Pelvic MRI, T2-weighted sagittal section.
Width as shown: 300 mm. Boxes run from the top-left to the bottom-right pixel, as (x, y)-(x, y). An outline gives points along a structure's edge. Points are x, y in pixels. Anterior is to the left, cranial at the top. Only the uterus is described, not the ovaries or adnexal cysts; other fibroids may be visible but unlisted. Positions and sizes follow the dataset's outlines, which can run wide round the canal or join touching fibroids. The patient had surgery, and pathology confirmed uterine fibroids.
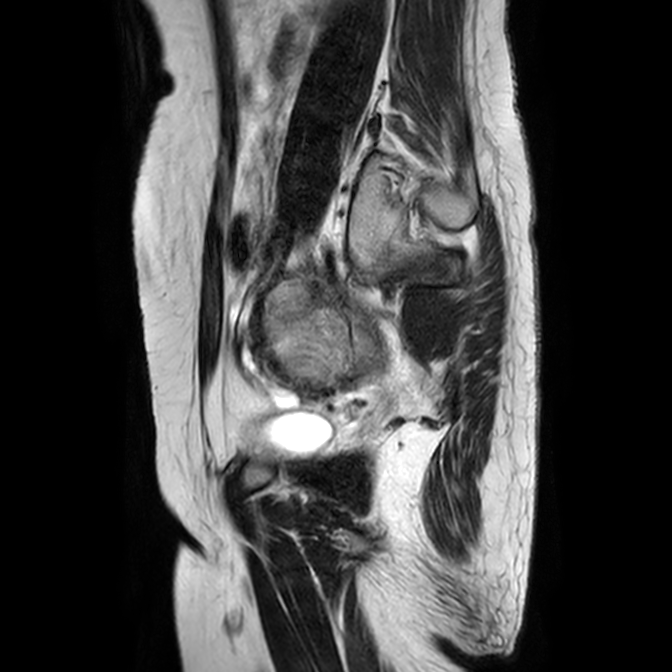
This image runs through the lateral part of the uterus. A fibroid measures 57 x 42 mm. It is larger on neighboring slices. It has intermediate T2 signal.
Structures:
- Whole uterus: outline (308, 269) (320, 269) (338, 285) (359, 292) (373, 309) (389, 357) (382, 374) (314, 402) (263, 379) (247, 340) (258, 289) (286, 271)
- Fibroid: outline (300, 279) (319, 307) (356, 314) (377, 345) (373, 360) (338, 382) (315, 386) (283, 373) (264, 326) (261, 305) (270, 290)